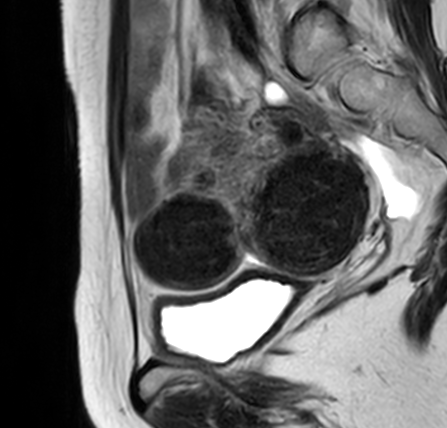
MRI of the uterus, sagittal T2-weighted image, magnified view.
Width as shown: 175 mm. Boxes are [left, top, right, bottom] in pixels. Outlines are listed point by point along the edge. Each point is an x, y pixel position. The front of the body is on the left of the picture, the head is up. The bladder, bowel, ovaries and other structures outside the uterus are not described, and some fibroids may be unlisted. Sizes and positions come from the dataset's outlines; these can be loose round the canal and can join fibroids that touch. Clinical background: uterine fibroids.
Findings: The plane lies through the lateral part of the uterus. Four leiomyomas are recorded on this image. Leiomyoma 1: 53 x 44 mm, T2 hypointense to the myometrium. Leiomyoma 2: 42 x 40 mm, T2 hypointense to the myometrium. Leiomyoma 3: 10 x 10 mm, intramural, T2 hypointense to the myometrium. Leiomyoma 4: 9 x 8 mm, intramural.
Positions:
- Whole uterus: box [134, 109, 368, 289]
- Leiomyoma 1: box [252, 152, 368, 271]
- Leiomyoma 2: box [134, 193, 237, 289]
- Leiomyoma 3: box [278, 122, 302, 145]
- Leiomyoma 4: box [193, 170, 214, 188]
Impression: Multiple uterine leiomyomas, the largest 53 x 44 mm in this plane.